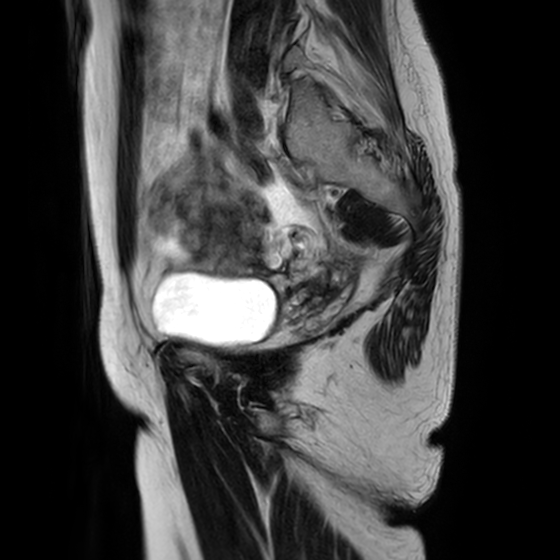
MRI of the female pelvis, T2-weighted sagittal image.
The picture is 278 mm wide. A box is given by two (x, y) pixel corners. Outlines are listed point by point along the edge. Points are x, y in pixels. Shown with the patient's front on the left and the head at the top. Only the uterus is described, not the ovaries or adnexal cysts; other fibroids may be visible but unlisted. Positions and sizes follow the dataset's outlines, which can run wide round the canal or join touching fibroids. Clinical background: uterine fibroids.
This image runs through the lateral part of the uterus.
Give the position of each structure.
The whole uterus lies at outline (209, 184) (251, 191) (271, 208) (274, 238) (258, 267) (216, 266) (195, 256) (179, 237) (178, 211) (185, 193).